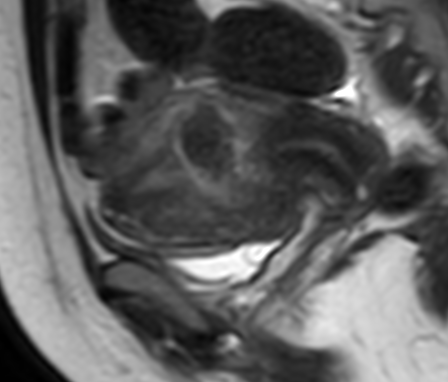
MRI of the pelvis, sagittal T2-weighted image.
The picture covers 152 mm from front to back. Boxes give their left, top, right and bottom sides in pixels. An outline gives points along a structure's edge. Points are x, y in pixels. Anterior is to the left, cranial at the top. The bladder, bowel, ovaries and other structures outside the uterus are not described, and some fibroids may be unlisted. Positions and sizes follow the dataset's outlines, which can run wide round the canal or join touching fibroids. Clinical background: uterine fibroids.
The slice passes through the endometrial and endocervical canals. The uterus lies anteverted. A fibroid at (210, 141) measures 25 x 21 mm. There is a nabothian cyst of 4 mm.